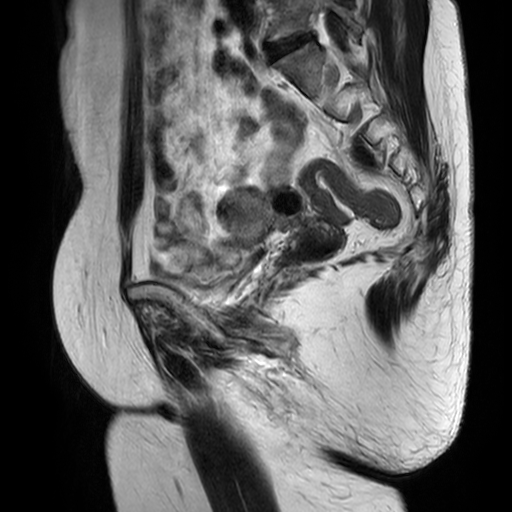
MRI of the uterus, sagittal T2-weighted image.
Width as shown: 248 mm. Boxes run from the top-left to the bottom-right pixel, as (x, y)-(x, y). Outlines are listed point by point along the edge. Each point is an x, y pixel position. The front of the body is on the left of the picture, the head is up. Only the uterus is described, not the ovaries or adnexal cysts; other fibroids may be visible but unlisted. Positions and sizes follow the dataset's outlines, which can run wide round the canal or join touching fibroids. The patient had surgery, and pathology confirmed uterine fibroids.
This image runs through the myometrium beside the endometrial canal. At least two leiomyomas are seen. Leiomyoma 1 at (286, 203): 14 x 13 mm, intramural, T2 hypointense to the myometrium. Leiomyoma 2 at (221, 213): 11 x 6 mm, intramural/subserosal.